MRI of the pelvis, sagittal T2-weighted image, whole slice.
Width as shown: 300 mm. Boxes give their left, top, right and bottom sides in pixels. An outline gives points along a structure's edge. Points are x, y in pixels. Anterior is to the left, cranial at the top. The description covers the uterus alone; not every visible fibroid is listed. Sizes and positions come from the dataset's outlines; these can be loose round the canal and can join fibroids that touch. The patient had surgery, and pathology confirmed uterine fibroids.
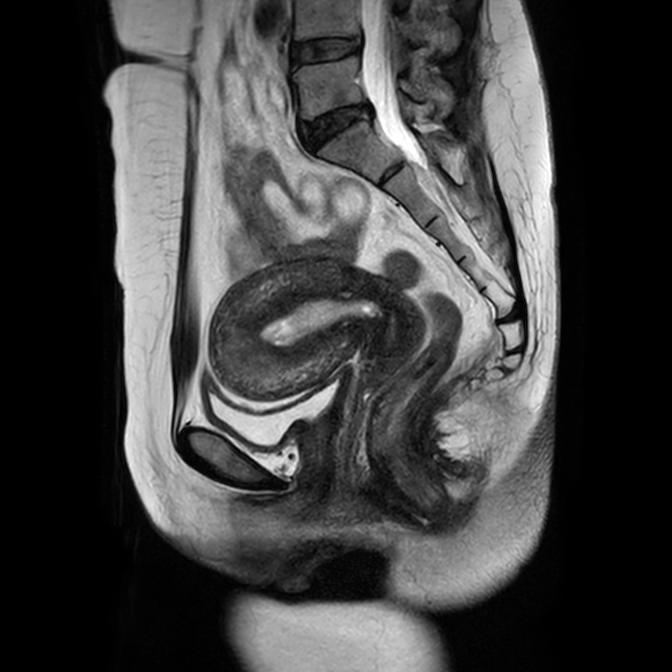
Level: through the endometrial and endocervical canals. The uterus is anteverted. In this plane the uterus measures 100 x 63 mm, leiomyomas included. A leiomyoma in the anterior fundus measures 33 x 20 mm.
[{"name": "whole uterus", "at": "box left=208, top=255, right=426, bottom=401"}, {"name": "endometrial and endocervical canal", "at": "outline (325, 299) (343, 303) (366, 300) (391, 311) (395, 325) (394, 344) (388, 331) (390, 314) (383, 310) (380, 317) (377, 313) (373, 317) (366, 314) (364, 319) (354, 315) (342, 317) (290, 345) (273, 344) (258, 335) (268, 323) (285, 317) (306, 301)"}, {"name": "leiomyoma", "at": "box left=215, top=334, right=284, bottom=384"}]